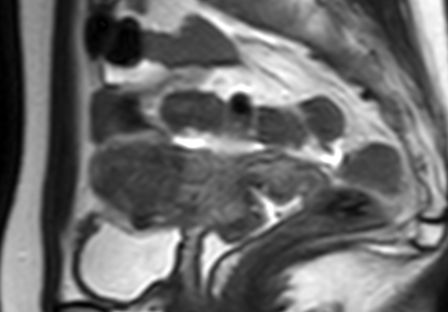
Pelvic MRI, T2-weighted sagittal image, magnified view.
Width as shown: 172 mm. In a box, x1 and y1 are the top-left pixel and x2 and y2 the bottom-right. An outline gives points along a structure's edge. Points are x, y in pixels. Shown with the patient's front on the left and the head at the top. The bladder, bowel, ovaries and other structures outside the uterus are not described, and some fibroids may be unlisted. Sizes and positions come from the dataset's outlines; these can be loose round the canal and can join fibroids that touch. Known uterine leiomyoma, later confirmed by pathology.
Findings: The slice passes through the endocervical canal, with the endometrium out of plane. A subserosal fibroid measures 9 x 8 mm. It is mostly exophytic.
Structures:
- Uterus with any fibroids: outline 112,140 179,144 223,156 276,154 297,171 297,191 272,219 234,238 201,217 156,215 148,224 134,226 132,215 91,183 93,152
- Endocervical canal: outline 250,187 254,187 268,195 276,205 276,215 272,219 268,217 268,211 264,203 254,195
- Fibroid: box x1=132 y1=206 x2=150 y2=227
Impression: Subserosal uterine fibroid, 9 x 8 mm in this plane.